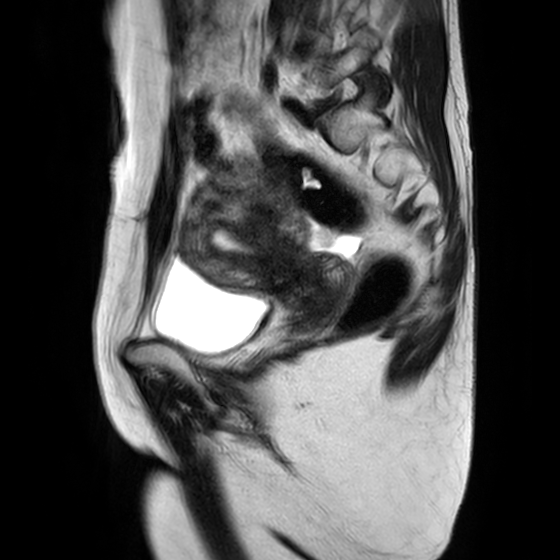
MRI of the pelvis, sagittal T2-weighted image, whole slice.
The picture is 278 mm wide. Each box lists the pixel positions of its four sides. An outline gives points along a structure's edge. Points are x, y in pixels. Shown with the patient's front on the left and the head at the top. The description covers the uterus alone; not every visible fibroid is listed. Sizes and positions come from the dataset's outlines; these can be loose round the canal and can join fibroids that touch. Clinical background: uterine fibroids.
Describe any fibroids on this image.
An intramural myoma in the posterior uterine body at (260, 216) measures 1.9 x 1.6 cm. On T2 it is hypointense relative to the myometrium.
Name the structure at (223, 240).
Endometrial canal.
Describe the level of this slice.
The plane lies through the endometrial canal.
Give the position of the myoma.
Box left=244, top=202, right=280, bottom=231.